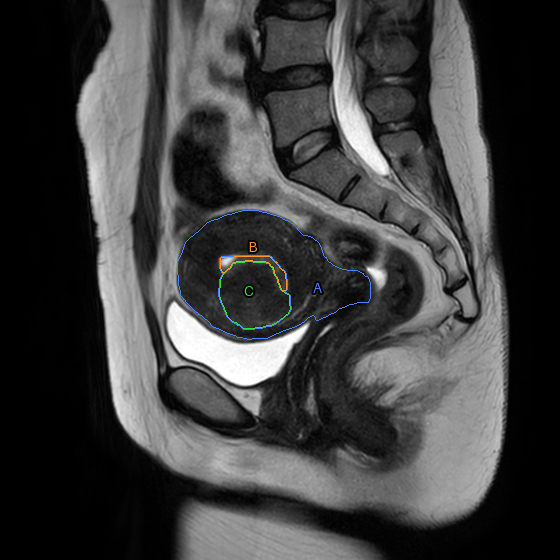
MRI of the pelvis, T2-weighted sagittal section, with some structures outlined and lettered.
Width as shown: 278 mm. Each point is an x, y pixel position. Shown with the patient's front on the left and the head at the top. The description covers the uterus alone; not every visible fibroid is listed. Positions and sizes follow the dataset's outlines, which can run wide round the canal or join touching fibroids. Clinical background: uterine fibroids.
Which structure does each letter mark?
A: myometrium
B: endometrial canal
C: leiomyoma
The slice passes through the endometrial canal. There is a 3.8 x 3.4 cm submucosal leiomyoma. It borders the endometrium but lies partly within the myometrium. It is heterogeneous on T2, with areas of lower and higher signal.